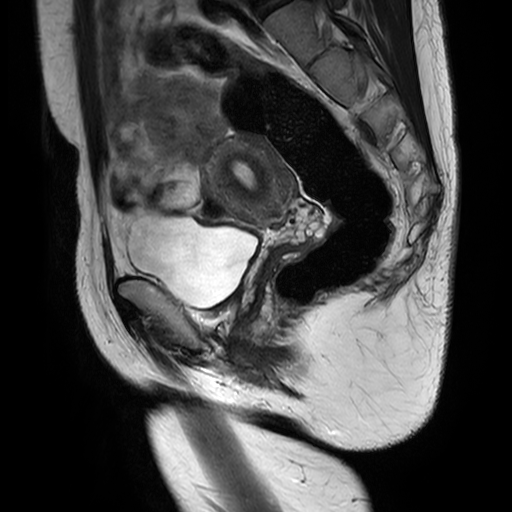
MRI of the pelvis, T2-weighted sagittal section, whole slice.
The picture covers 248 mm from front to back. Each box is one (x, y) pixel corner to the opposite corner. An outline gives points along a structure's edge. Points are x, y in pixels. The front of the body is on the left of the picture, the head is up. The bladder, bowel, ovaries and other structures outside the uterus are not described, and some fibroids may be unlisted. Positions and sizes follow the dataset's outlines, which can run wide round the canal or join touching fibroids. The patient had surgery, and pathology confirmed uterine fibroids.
Level: through the endometrial canal. There is a 1.1 x 1.0 cm fibroid in the anterior uterine body at (213, 208). This slice cuts it off-center. On T2 it is hypointense relative to the myometrium.